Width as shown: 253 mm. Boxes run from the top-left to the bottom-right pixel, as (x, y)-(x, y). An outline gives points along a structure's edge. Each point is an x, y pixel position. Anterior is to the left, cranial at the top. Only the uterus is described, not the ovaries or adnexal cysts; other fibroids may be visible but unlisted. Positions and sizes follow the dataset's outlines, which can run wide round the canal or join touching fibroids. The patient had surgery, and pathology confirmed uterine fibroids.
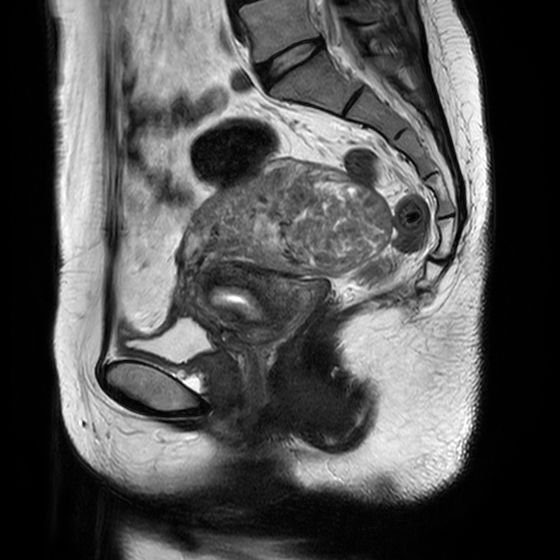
MRI of the uterus, T2-weighted sagittal image, full field of view.
The plane lies through the endocervical canal, with the endometrium out of plane. There is a 57 x 48 mm intramural/subserosal leiomyoma. It bulges the serosal contour.
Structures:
- Uterus: outline (282, 159) (333, 169) (379, 194) (390, 211) (391, 229) (385, 246) (362, 265) (339, 276) (304, 275) (308, 297) (295, 324) (272, 342) (252, 343) (219, 330) (181, 298) (176, 290) (176, 251) (194, 212) (212, 193)
- Endocervical canal: outline (217, 287) (237, 287) (246, 289) (260, 303) (263, 309) (263, 316) (257, 319) (250, 319) (244, 312) (235, 307) (216, 304) (212, 300) (212, 292)
- Leiomyoma: outline (316, 171) (364, 185) (379, 194) (390, 211) (385, 246) (367, 262) (340, 274) (291, 263) (267, 235) (271, 204) (289, 184)